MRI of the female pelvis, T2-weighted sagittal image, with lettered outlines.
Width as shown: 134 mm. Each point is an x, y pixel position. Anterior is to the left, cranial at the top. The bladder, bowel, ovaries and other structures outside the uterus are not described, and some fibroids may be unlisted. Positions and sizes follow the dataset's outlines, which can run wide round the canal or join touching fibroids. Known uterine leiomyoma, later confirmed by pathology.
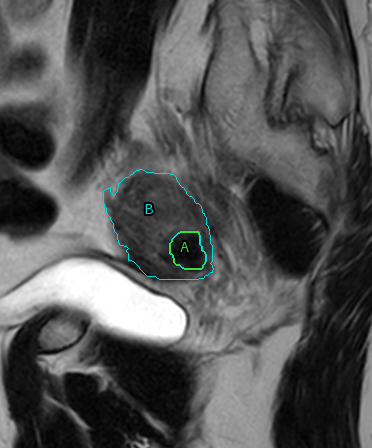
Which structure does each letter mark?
A: myoma
B: myometrium
Level: through the lateral part of the uterus. A myoma at (186, 247) measures 1.6 x 1.4 cm. It is hypointense to the myometrium on T2.